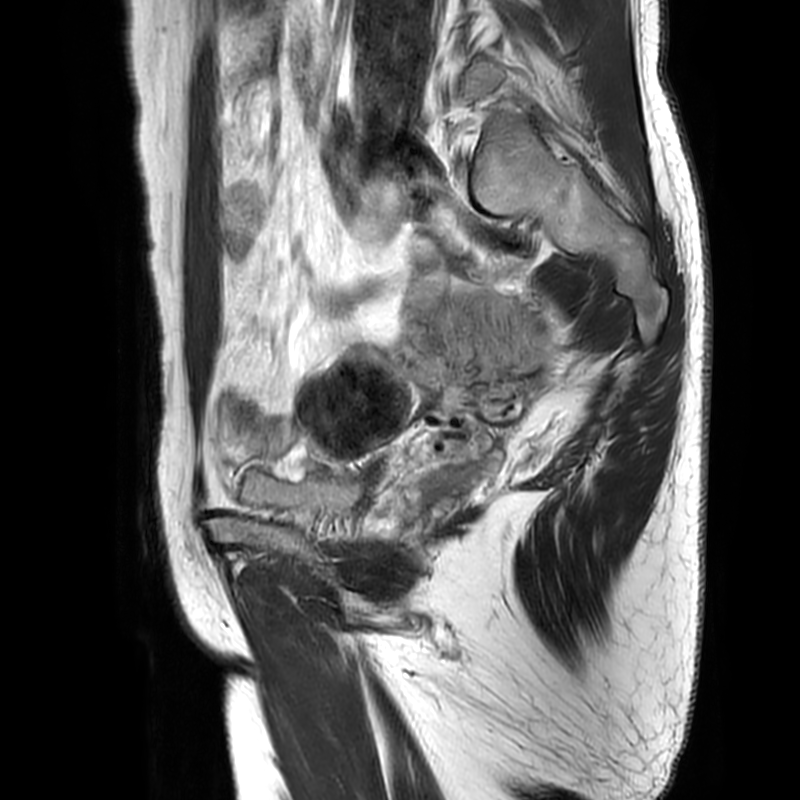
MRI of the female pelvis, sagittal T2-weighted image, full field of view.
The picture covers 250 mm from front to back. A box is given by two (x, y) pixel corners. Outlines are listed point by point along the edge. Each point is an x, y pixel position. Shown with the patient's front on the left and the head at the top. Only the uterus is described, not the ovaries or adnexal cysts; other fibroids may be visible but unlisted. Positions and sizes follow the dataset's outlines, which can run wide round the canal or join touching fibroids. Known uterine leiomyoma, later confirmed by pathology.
The plane lies through the lateral part of the uterus, away from the endometrium. There is a 3.7 x 3.4 cm subserosal fibroid. It is T2 hypointense to the myometrium.
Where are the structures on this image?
The uterus with any fibroids lies at box (293, 288)-(552, 460).
The fibroid occupies box (293, 353)-(410, 460).